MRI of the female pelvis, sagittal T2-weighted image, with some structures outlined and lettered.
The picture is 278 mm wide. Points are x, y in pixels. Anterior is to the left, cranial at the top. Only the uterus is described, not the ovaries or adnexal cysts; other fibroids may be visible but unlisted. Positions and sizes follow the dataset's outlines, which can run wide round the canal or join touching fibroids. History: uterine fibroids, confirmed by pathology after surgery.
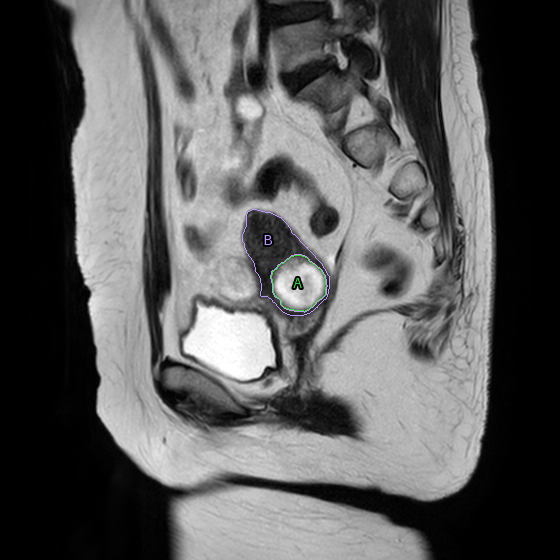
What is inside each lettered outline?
A: fibroid
B: myometrium
The plane lies through the lateral part of the uterus. A 2.9 x 2.8 cm intramural/subserosal fibroid is seen at (298, 283). It lies mostly within the myometrium and has a subserosal part.